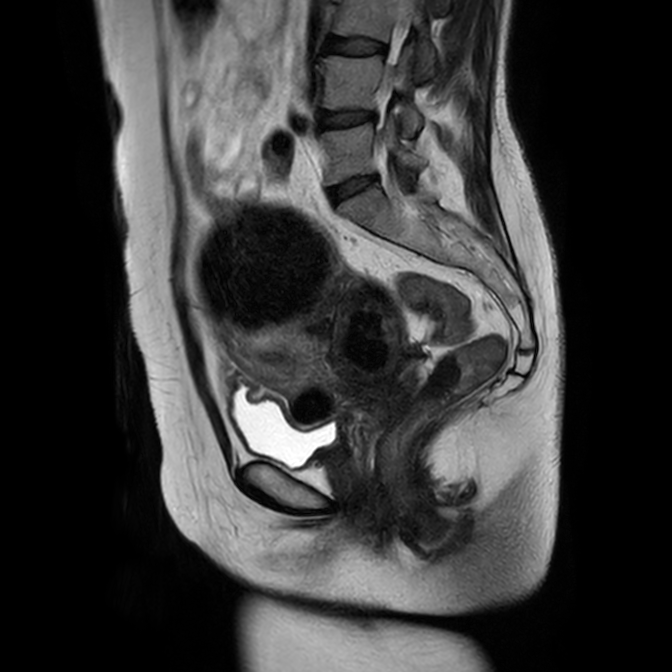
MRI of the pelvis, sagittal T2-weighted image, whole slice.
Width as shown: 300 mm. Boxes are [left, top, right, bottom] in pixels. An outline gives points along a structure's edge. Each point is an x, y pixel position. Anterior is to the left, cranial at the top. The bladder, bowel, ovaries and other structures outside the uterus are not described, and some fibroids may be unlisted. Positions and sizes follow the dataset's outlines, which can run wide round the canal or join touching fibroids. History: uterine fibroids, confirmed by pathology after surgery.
The slice passes through the endometrial canal. Three fibroids are recorded on this image. Fibroid 1: 62 x 53 mm, in the posterior body and fundus. Fibroid 2: 46 x 44 mm, intramural, low in the posterior body, near the isthmus, reaching the serosa. Fibroid 3: 20 x 17 mm, intramural/subserosal, in the anterior body just above the isthmus. All are T2 hypointense to the myometrium.
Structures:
- Uterus with any fibroids: box [198, 202, 423, 426]
- Endometrial canal: box [260, 355, 289, 366]
- Fibroid 1: box [202, 212, 333, 331]
- Fibroid 2: box [306, 286, 405, 385]
- Fibroid 3: box [289, 388, 332, 424]